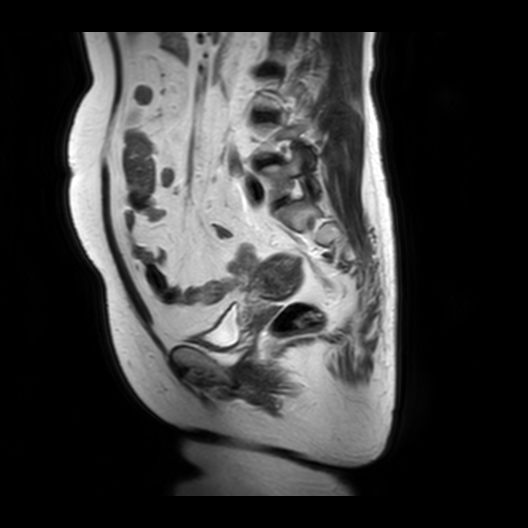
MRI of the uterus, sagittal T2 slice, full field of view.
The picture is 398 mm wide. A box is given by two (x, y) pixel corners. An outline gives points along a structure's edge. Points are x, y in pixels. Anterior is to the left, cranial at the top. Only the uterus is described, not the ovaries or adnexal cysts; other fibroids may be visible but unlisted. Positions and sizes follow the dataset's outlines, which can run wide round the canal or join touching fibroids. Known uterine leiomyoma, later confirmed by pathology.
The plane lies through the lateral part of the uterus.
[{"name": "uterus with any fibroids", "at": "outline (278, 254) (289, 255) (301, 264) (301, 283) (280, 298) (266, 300) (258, 296) (247, 285) (256, 268) (271, 256)"}]